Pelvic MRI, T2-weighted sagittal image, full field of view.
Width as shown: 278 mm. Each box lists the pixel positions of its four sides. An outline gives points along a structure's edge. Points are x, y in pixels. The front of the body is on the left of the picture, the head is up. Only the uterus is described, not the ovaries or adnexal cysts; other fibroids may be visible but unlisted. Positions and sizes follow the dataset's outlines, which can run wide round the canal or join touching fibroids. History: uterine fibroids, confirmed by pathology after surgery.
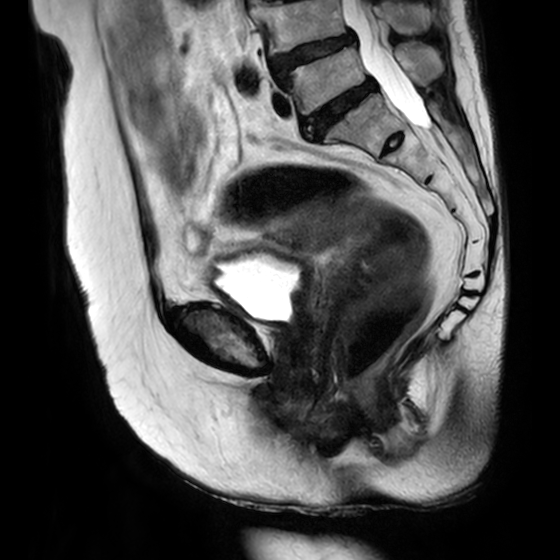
Level: through the myometrium, with the endometrium out of plane.
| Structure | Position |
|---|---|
| uterus | box left=266, top=199, right=420, bottom=297 |